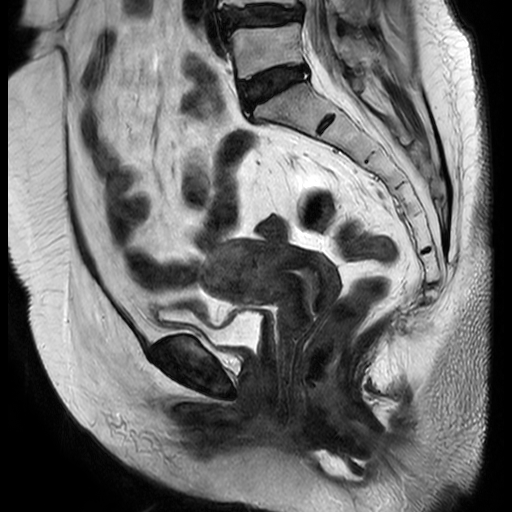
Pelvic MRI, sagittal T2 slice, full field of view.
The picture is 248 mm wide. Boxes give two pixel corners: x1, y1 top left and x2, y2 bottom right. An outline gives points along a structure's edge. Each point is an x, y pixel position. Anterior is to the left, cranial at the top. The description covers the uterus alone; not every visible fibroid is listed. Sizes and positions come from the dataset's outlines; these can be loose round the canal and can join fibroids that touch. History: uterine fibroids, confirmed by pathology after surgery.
The plane lies through the endocervical canal, with the endometrium out of plane. A 5 x 2 mm intramural myoma is seen. There is a nabothian cyst of 2 mm.
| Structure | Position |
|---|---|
| uterus with any fibroids | outline 233,238 294,245 320,253 332,263 339,278 337,293 308,329 291,336 278,319 275,303 231,304 201,289 198,277 208,251 |
| endocervical canal | outline 301,269 310,269 317,274 319,291 312,305 314,313 313,321 305,310 305,289 302,278 298,274 283,271 |
| myoma | box x1=253 y1=258 x2=257 y2=268 |
| nabothian cyst | box x1=313 y1=318 x2=315 y2=320 |